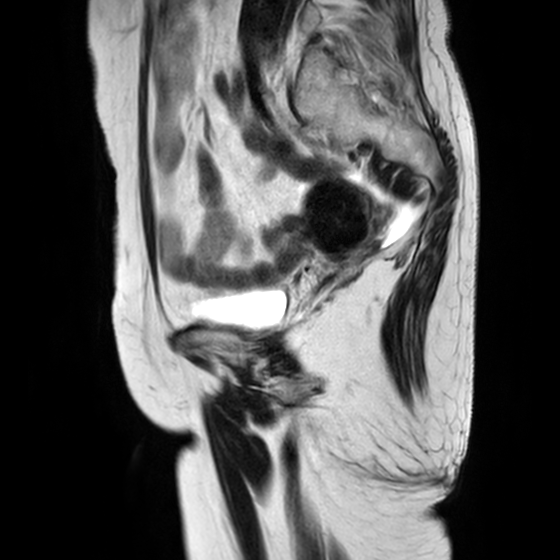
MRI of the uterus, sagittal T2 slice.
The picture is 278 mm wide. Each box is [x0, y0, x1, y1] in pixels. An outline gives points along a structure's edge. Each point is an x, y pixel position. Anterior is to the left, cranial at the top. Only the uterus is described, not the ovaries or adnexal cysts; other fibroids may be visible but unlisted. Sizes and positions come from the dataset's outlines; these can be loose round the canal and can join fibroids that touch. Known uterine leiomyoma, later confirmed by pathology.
The slice passes through the lateral part of the uterus. A fibroid measures 39 x 30 mm. On T2 it is hypointense relative to the myometrium.
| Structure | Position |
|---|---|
| whole uterus | outline 329,177 342,178 360,191 367,190 381,202 393,206 387,229 376,245 360,257 347,260 328,257 318,245 306,218 304,197 307,190 317,181 |
| fibroid | outline 329,177 339,177 353,184 362,199 367,232 362,243 350,251 337,253 322,250 304,212 307,190 317,181 |